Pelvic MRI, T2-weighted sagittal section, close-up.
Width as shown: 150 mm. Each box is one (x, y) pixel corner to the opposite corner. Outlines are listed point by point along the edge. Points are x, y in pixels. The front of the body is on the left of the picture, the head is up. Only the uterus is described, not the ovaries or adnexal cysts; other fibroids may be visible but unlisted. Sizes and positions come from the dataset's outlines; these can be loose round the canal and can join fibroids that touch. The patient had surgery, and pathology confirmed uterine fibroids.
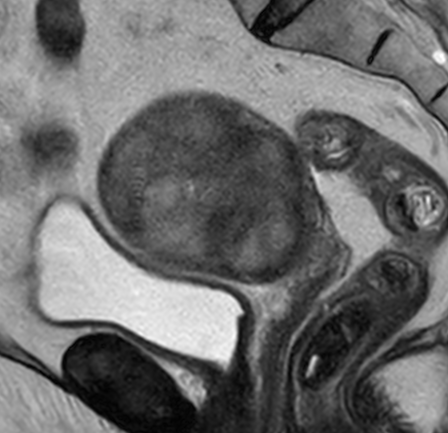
The plane lies through the lateral part of the uterus. There is a 7.0 x 5.5 cm intramural/subserosal myoma. It lies mostly within the myometrium and has a subserosal part. It is T2 isointense to the myometrium.